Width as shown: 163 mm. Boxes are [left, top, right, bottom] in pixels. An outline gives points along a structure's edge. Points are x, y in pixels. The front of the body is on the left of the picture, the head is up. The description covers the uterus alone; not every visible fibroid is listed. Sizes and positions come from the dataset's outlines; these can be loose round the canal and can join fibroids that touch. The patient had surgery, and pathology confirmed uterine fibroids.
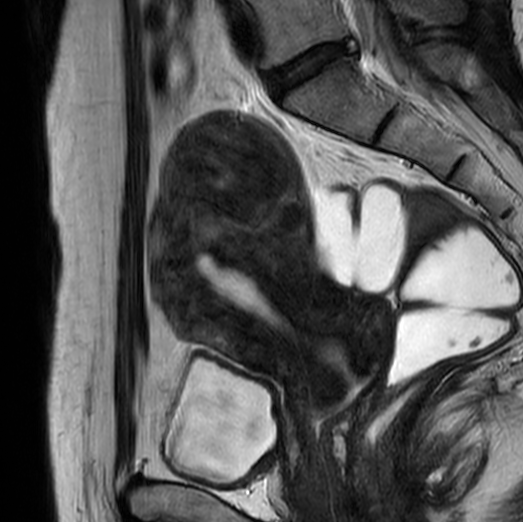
MRI of the female pelvis, sagittal T2 slice, magnified view.
The slice passes along the endocervical canal and up the endometrial canal. The uterus is anteverted. Size of the uterus in this plane: 101 x 68 mm, myomas included. At least two myomas are seen. Myoma 1: 38 x 37 mm, intramural/subserosal, in the posterior fundus, T2 isointense to the myometrium. Myoma 2: 9 x 7 mm, intramural, in the posterior uterine body. Endometrial thickness is about 8 mm here.
The uterus lies at box [145, 111, 394, 415].
The endometrial and endocervical canal occupies outline 203,253 210,255 214,263 221,267 235,268 252,277 258,290 297,329 319,337 339,339 344,346 351,371 358,382 351,387 345,377 318,352 292,339 285,331 243,307 229,302 215,291 204,280 194,263 197,256.
Myoma 1 occupies box [171, 116, 289, 227].
Myoma 2 occupies box [281, 204, 302, 230].